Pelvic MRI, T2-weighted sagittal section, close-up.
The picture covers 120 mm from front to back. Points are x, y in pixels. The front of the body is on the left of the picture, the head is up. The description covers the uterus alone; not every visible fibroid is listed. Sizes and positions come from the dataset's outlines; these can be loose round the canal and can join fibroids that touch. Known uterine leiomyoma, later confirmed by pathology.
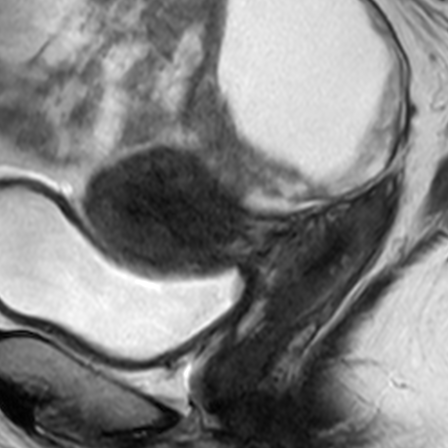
The plane lies through the lateral part of the uterus.
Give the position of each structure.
The myometrium lies at (163, 208).